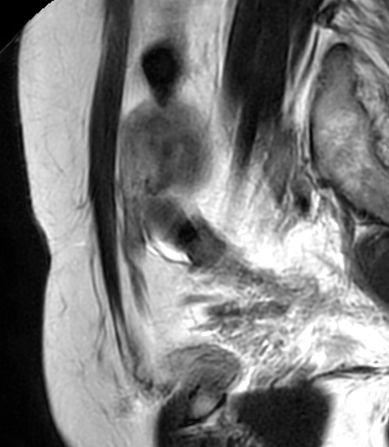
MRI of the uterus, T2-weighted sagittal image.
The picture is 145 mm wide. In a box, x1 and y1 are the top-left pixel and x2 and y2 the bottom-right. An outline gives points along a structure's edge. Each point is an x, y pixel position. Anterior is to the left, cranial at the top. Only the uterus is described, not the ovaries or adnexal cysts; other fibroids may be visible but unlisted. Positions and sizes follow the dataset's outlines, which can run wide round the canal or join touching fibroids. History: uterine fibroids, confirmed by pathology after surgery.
The plane lies through the lateral part of the uterus.
The whole uterus lies at outline 154,97 185,101 210,124 214,165 210,178 192,192 136,196 121,184 123,125.